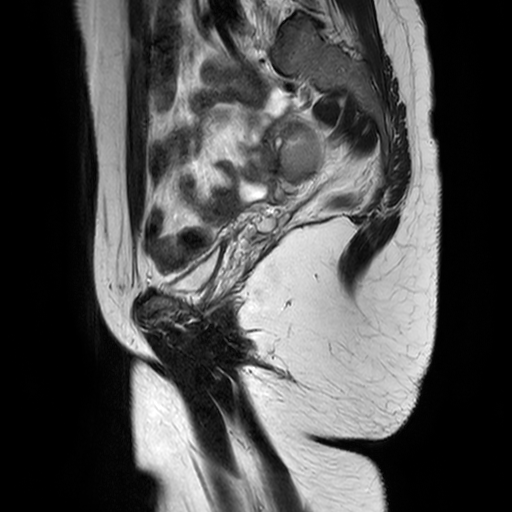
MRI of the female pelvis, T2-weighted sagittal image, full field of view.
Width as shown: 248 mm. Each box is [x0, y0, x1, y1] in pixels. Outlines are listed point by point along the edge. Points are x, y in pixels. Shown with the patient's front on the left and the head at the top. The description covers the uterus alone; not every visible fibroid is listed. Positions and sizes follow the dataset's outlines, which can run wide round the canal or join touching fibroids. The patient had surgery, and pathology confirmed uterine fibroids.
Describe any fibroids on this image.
There is a 3.1 x 2.1 cm leiomyoma. This slice cuts it off-center.
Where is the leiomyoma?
Box [277, 122, 319, 185].
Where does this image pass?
The plane lies through fibroid tissue at the edge of the uterus.